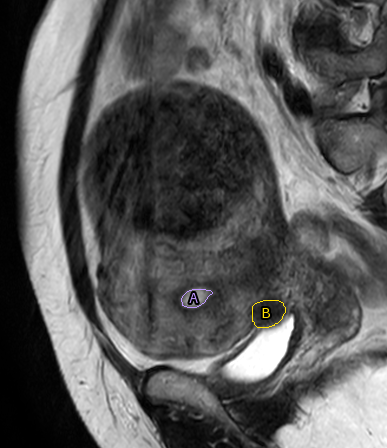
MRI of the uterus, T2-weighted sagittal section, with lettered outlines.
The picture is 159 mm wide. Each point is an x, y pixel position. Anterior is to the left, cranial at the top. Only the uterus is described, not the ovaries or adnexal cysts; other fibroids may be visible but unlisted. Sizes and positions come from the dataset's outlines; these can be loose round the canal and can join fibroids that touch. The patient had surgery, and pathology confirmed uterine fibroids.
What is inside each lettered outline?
A: endometrial canal
B: myoma 2
This image runs through the endometrial canal. At least two myomas are seen. Myoma 1 at (181, 165): 68 x 62 mm, intramural/subserosal. Myoma 2 at (267, 313): 15 x 12 mm, intramural/subserosal, low in the anterior body, near the isthmus. Both are T2 hypointense to the myometrium. Myoma 1 lies mostly within the myometrium and has a subserosal part.